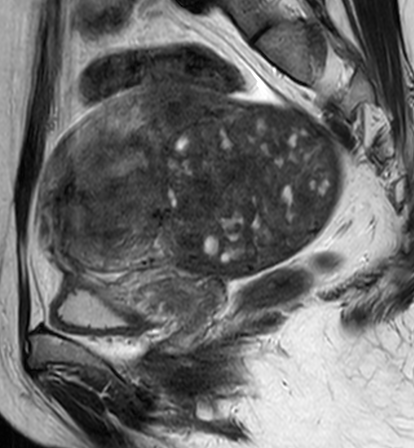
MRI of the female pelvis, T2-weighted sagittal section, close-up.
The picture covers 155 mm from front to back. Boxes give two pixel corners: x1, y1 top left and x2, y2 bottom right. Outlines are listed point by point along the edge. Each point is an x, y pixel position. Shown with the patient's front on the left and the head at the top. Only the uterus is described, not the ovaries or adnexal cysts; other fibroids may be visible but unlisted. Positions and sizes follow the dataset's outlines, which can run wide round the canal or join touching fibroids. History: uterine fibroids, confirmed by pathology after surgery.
The slice passes through the endometrial canal. A 7.1 x 6.4 cm subserosal fibroid is seen off the posterior body and fundus. More than half of it projects beyond the myometrium. It is about isointense to the myometrium on T2.